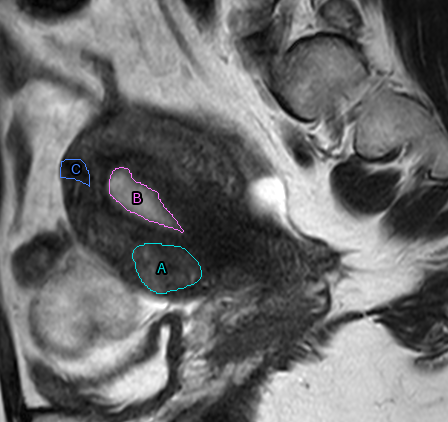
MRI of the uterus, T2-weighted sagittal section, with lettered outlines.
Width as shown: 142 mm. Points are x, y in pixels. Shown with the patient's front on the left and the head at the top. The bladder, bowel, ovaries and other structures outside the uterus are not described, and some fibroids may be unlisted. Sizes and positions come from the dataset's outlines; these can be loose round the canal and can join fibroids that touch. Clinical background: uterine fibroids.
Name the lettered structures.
A: leiomyoma 1
B: endometrium
C: leiomyoma 2
The plane lies through the endometrial canal. Two leiomyomas are recorded on this image. Leiomyoma 1 at (163, 268): 2.3 x 1.7 cm, intramural, in the anterior body, heterogeneous T2 signal. Leiomyoma 2 at (71, 169): 1.2 x 0.9 cm, intramural/subserosal, in the fundus, T2 hypointense to the myometrium. The distance from leiomyoma 1 to the endometrium is 5 mm.